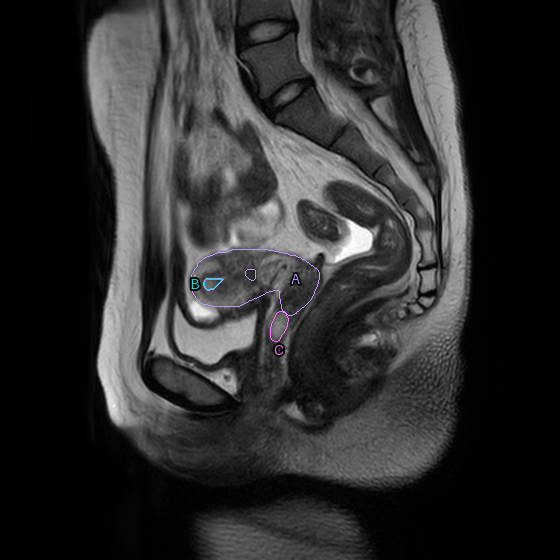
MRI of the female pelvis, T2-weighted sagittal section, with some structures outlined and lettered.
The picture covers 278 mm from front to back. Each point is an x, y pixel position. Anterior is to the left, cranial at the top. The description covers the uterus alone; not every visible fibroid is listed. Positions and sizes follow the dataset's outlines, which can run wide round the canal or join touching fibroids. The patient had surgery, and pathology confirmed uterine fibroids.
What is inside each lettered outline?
A: myometrium
B: endometrial canal
C: nabothian cyst
Level: through the edge of the endometrial canal. A 6 x 5 mm intramural fibroid is seen at (250, 274). A 1.6 cm nabothian cyst is seen.